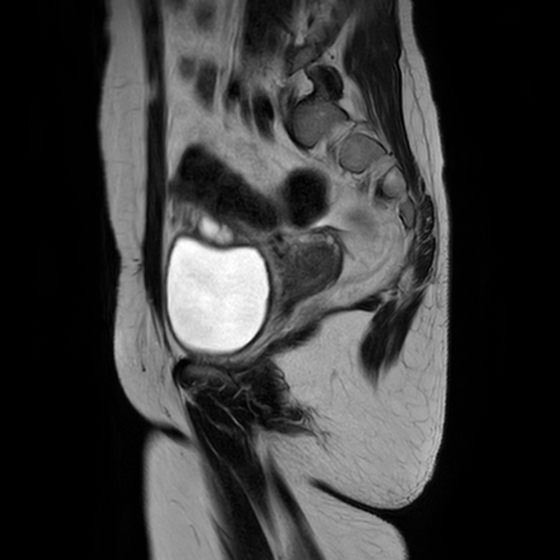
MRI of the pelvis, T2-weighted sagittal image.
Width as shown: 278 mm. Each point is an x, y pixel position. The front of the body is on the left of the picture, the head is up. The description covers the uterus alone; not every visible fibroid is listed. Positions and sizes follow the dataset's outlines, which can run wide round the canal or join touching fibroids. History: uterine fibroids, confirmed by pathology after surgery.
This image runs through the cervix, with little or none of the uterine body in plane.
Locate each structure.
The cervical stroma lies at (311, 262).